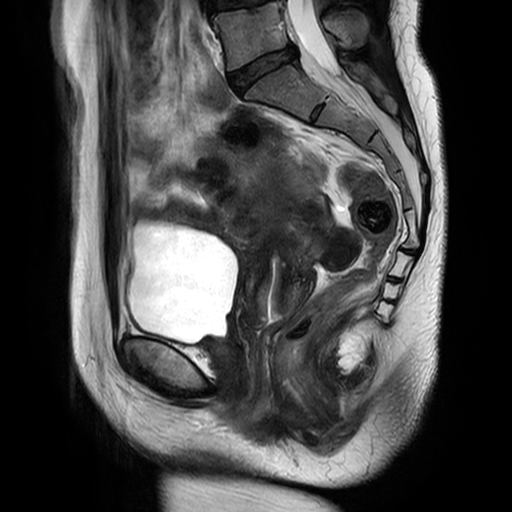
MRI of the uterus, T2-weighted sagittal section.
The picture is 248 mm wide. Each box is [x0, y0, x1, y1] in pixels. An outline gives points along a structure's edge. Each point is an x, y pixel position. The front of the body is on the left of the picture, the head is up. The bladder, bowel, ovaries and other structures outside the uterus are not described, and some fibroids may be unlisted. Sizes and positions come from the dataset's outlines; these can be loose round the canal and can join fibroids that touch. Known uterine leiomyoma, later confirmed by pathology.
Level: through the cervix and its canal but beside the endometrium. Five myomas are recorded on this image. Myoma 1: 23 x 20 mm, T2 hypointense to the myometrium. Myoma 2: 18 x 16 mm, T2 hypointense to the myometrium. Myoma 3: 16 x 12 mm, intramural, T2 isointense to the myometrium. Myoma 4: 12 x 11 mm, intramural, T2 hypointense to the myometrium. Myoma 5: 12 x 7 mm, intramural, T2 hypointense to the myometrium. There are nabothian cysts, up to 2 mm.
The uterus lies at outline 236,150 286,153 325,193 335,223 361,238 359,252 346,268 329,269 314,261 303,298 283,317 258,329 250,327 242,315 247,264 240,247 195,179 199,158.
The endocervical canal occupies outline 275,251 279,255 281,262 281,283 278,298 278,315 275,319 270,320 262,317 259,312 257,293 269,274 271,257.
Myoma 1 lies at outline 337,227 353,230 361,238 361,245 350,265 342,269 329,269 321,263 320,258 326,250 332,232.
Myoma 2: outline 201,157 217,157 227,164 229,172 226,180 221,185 210,188 203,187 197,183 195,169 197,160.
Myoma 3: outline 239,215 253,215 259,219 257,230 246,238 239,238 230,233 230,223.
Myoma 4 occupies outline 310,200 318,202 323,208 322,216 315,222 306,221 301,212 302,207.
Myoma 5 lies at box [216, 185, 236, 204].
Nabothian cyst 1 lies at box [262, 318, 265, 320].
Nabothian cyst 2 occupies box [273, 314, 276, 316].